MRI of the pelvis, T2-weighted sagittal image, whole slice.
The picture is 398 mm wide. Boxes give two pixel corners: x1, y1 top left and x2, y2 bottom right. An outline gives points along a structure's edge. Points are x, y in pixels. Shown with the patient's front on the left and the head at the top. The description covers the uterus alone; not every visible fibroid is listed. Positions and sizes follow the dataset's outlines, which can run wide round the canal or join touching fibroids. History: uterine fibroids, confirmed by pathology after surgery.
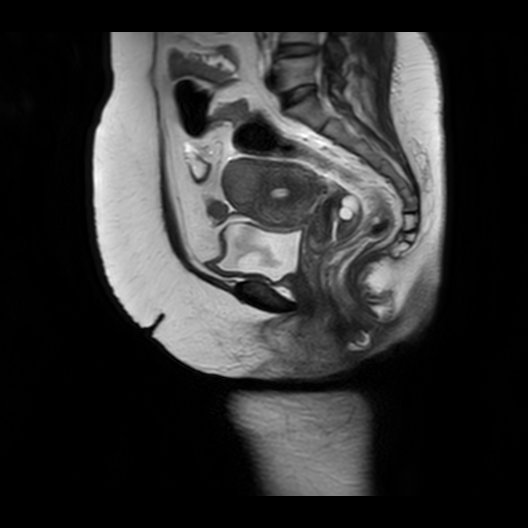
Level: along the endocervical canal and up the endometrial canal. The uterus is anteverted. A 34 x 28 mm intramural leiomyoma is seen in the posterior fundus. A 23 mm nabothian cyst is seen.
The whole uterus is seen at outline 250,157 299,163 324,175 355,194 359,203 359,220 351,230 319,241 303,221 290,226 276,225 259,221 238,210 225,194 220,175 231,159.
The endometrium occupies outline 276,188 289,188 290,194 287,196 282,197 271,196 269,193.
The endocervical canal occupies outline 331,208 337,209 336,214 338,216 337,217 337,226 336,227 335,238 331,238 333,233 333,211.
The leiomyoma lies at outline 238,161 254,163 261,176 261,184 249,202 237,203 229,193 226,173.
The nabothian cyst lies at outline 347,194 355,194 359,203 359,213 357,214 348,207 345,207 344,208 350,212 350,218 340,219 341,217 337,214 337,210 339,208 344,207 342,204 342,201 344,199 343,196.